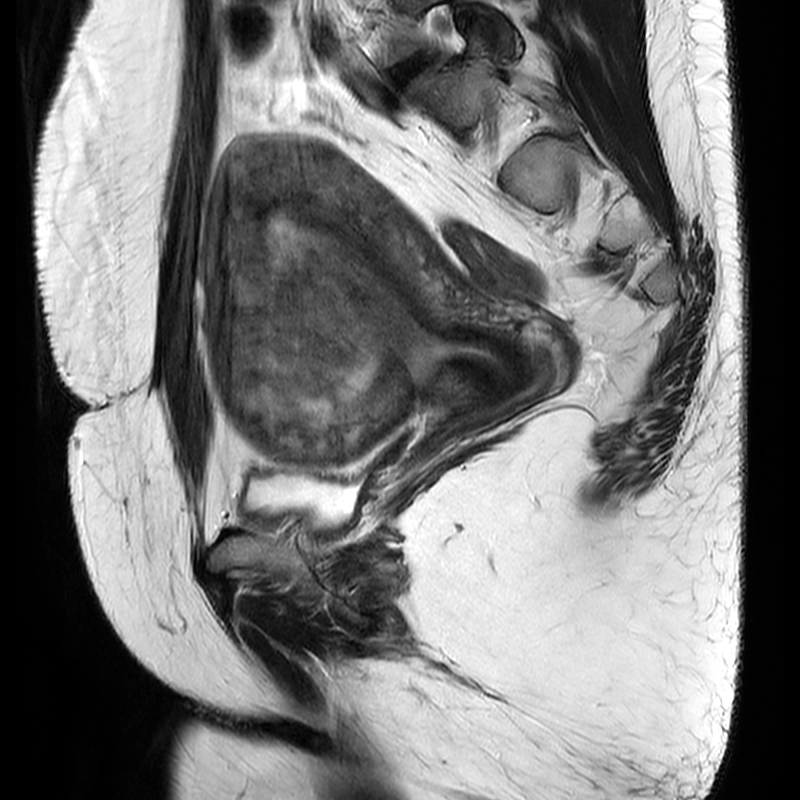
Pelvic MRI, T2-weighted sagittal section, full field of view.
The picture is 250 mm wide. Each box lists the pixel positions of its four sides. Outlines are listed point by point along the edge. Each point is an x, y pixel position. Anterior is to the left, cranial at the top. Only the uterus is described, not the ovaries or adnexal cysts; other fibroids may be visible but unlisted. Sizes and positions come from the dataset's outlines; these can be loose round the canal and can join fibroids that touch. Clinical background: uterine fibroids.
The plane lies through the endometrial and endocervical canals. A fibroid low in the anterior body, near the isthmus measures 4.3 x 3.8 cm. This slice cuts it off-center.
[{"name": "whole uterus", "at": "box left=200, top=133, right=555, bottom=465"}, {"name": "endocervical canal", "at": "outline (415, 320) (435, 337) (478, 342) (493, 347) (505, 361) (510, 375) (503, 375) (492, 363) (475, 355) (453, 355) (440, 360) (424, 381) (418, 381) (411, 360)"}, {"name": "endometrial canal", "at": "outline (275, 213) (280, 213) (297, 224) (327, 236) (331, 239) (330, 242) (312, 244) (294, 250) (276, 265) (275, 247) (267, 235) (269, 220)"}, {"name": "fibroid", "at": "box left=250, top=271, right=375, bottom=399"}]